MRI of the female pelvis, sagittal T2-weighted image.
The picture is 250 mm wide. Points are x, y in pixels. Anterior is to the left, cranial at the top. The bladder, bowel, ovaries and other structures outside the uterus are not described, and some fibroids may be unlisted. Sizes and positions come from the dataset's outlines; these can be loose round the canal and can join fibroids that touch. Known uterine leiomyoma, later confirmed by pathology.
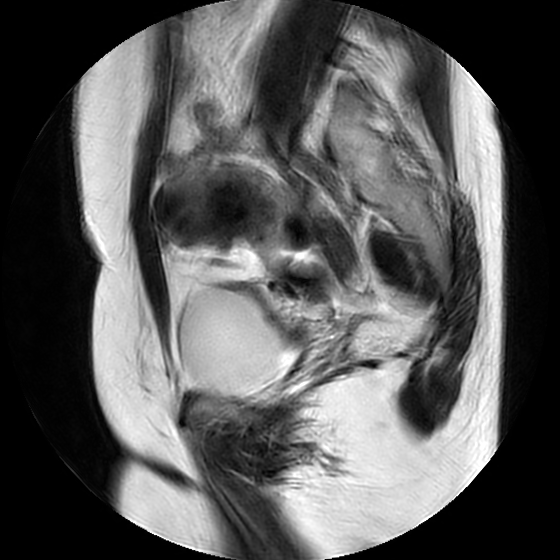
The slice passes through the lateral part of the uterus. This slice shows at least two myomas. Myoma 1 at (170, 209): 2.3 x 1.8 cm, intramural/subserosal. Myoma 2 at (228, 209): 1.9 x 1.6 cm. Both are hypointense to the myometrium on T2. Myoma 1 bulges the serosal contour. Myoma 1 is larger on neighboring slices.